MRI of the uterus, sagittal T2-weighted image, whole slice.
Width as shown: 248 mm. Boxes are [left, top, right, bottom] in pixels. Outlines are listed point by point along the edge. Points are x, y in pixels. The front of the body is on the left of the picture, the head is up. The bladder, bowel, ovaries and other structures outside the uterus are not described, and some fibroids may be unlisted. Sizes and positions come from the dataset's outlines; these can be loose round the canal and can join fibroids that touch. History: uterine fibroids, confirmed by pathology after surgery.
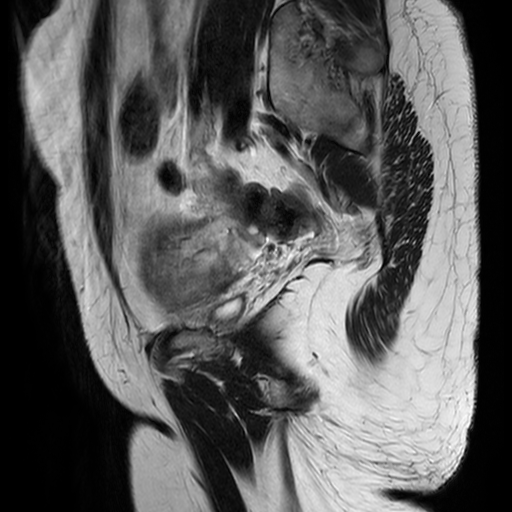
The plane lies through the lateral part of the uterus, away from the endometrium.
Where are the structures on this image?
The uterus with any fibroids is seen at outline 178,216 213,217 236,222 247,234 251,246 251,258 243,273 198,303 184,307 168,306 153,293 141,272 138,258 141,232 157,218.